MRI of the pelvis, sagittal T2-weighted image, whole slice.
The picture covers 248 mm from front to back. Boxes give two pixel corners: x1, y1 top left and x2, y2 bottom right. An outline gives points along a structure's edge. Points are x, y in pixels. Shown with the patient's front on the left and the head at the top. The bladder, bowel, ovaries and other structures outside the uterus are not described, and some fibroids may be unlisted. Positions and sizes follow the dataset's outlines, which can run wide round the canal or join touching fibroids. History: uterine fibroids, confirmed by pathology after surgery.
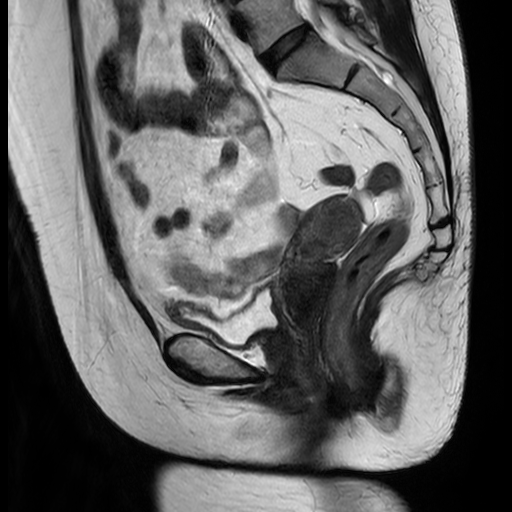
Findings: The plane lies through the myometrium beside the endometrial canal. There is a 7 x 4 mm intramural fibroid at (339, 248).
Impression: Intramural uterine fibroid, 7 x 4 mm in this plane.